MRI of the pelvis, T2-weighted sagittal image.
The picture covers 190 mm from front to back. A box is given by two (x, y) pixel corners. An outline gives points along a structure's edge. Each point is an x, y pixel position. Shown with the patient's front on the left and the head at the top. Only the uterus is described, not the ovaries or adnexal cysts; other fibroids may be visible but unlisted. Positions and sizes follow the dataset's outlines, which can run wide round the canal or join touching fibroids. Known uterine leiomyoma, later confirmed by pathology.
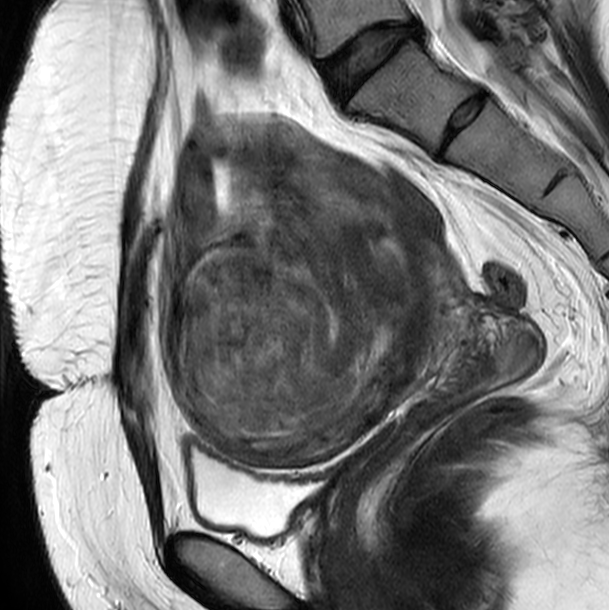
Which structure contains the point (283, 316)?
Leiomyoma.
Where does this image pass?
Level: through the endometrial canal.
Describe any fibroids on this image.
An 8.3 x 6.9 cm leiomyoma is seen in the anterior body. It is T2 isointense to the myometrium.
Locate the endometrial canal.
Box (213, 157)-(251, 213).